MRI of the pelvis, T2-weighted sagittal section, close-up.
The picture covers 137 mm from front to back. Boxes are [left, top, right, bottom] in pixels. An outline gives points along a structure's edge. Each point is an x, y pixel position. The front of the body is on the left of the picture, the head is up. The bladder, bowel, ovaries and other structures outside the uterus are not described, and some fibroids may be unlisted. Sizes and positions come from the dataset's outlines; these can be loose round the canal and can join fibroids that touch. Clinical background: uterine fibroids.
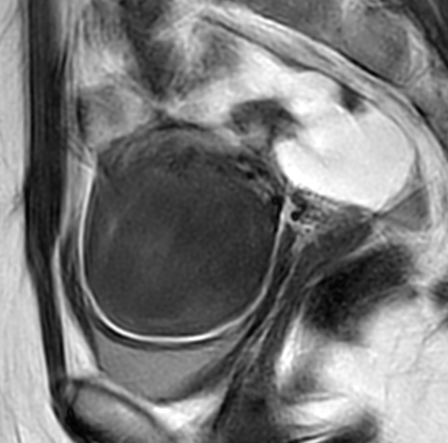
Findings: The slice passes through the lateral part of the uterus, away from the endometrium. A leiomyoma measures 59 x 55 mm.
Impression: Uterine leiomyoma, 59 x 55 mm in this plane.